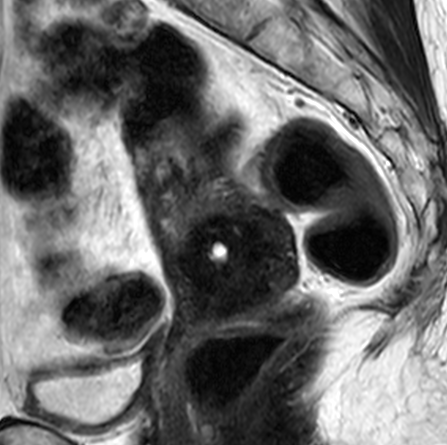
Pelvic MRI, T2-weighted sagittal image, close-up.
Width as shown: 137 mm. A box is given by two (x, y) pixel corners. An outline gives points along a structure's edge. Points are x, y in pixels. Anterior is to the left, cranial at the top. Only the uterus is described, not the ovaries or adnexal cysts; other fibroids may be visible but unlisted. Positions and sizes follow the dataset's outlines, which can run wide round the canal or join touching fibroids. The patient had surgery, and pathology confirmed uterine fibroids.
Level: through the isthmus, with most of the endometrium out of plane.
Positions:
- Uterus: box (134, 118)-(297, 322)
- Canal at the isthmus: box (208, 241)-(228, 264)